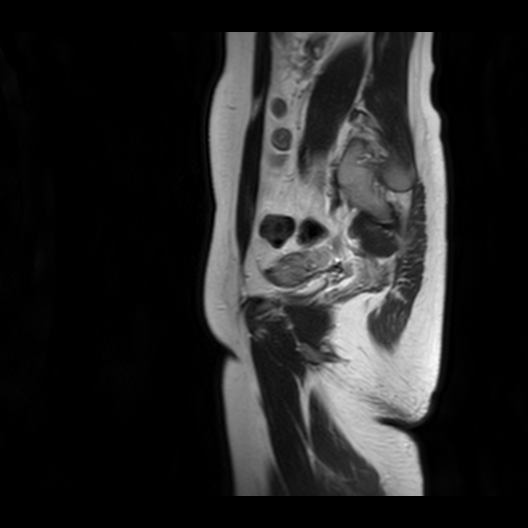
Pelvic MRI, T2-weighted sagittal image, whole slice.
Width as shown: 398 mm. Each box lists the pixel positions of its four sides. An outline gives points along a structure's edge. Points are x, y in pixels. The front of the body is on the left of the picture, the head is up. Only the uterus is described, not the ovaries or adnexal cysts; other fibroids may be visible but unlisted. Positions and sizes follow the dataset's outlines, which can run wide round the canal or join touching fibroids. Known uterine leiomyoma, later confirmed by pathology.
This image runs through the lateral part of the uterus, away from the endometrium.
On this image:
- Uterus with any fibroids: box left=265, top=255, right=312, bottom=286